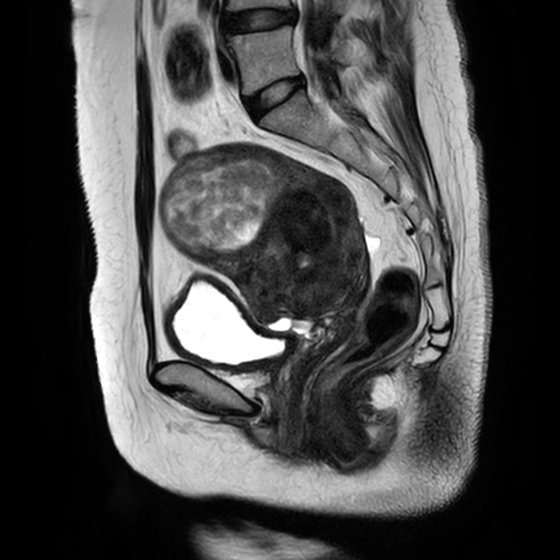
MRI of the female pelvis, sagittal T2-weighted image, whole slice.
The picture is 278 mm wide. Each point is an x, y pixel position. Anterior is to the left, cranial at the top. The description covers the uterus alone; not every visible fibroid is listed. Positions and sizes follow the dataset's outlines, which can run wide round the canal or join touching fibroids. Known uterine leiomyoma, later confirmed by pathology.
This image runs through the lateral part of the uterus. This slice shows at least four myomas. Myoma 1: 5.8 x 4.6 cm, intramural, reaching the serosa, heterogeneous T2 signal. Myoma 2: 3.8 x 2.6 cm, T2 hypointense to the myometrium. Myoma 3: 3.2 x 2.0 cm, T2 isointense to the myometrium. Myoma 4: 2.6 x 1.3 cm, intramural, T2 isointense to the myometrium.
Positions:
- Myometrium: (347, 266)
- Myoma 1: (223, 209)
- Myoma 2: (305, 224)
- Myoma 3: (267, 284)
- Myoma 4: (318, 295)